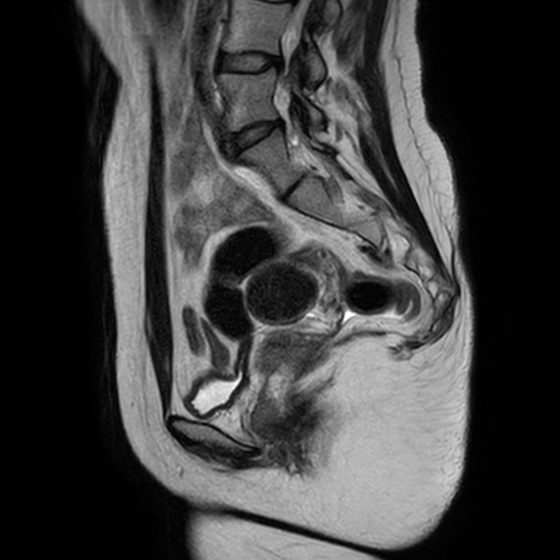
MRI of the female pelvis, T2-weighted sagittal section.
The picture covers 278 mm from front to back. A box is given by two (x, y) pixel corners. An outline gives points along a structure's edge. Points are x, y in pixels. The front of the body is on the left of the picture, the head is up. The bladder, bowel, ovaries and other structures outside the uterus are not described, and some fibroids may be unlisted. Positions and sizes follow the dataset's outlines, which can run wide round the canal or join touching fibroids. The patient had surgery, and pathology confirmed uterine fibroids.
This image runs through the lateral part of the uterus. There is a 34 x 28 mm intramural/subserosal fibroid. It lies mostly within the myometrium and has a subserosal part. On T2 it is hypointense relative to the myometrium.
Uterus with any fibroids: box (245, 240)-(345, 369).
The fibroid lies at box (247, 265)-(314, 319).